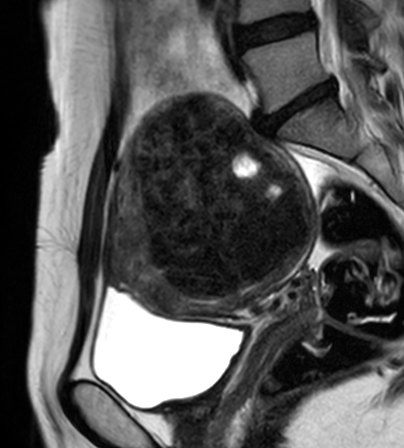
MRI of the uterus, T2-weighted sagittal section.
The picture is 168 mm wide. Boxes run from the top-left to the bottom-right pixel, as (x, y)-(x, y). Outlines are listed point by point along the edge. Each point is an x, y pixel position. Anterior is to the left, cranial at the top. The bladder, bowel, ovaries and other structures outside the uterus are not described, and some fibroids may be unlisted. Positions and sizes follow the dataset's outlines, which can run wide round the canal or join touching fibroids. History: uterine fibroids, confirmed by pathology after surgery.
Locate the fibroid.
Box (136, 98)-(308, 298).
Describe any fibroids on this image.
There is an 84 x 70 mm intramural/subserosal fibroid. It bulges the serosal contour. It is hypointense to the myometrium on T2.
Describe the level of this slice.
The slice passes through the lateral part of the uterus, away from the endometrium.